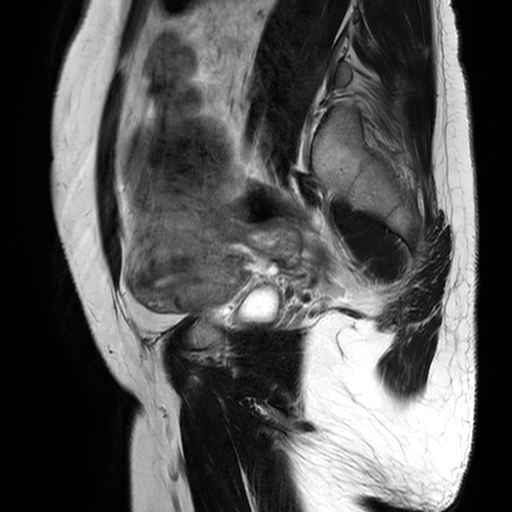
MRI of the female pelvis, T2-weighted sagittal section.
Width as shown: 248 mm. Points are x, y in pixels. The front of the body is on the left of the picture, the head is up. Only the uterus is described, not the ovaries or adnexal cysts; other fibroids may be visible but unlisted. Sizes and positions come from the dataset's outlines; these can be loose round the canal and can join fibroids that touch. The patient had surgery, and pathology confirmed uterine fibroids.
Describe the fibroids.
A myoma at (194, 162) measures 29 x 28 mm. This slice cuts it off-center. On T2 it is hypointense relative to the myometrium.
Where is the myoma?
(194, 162).
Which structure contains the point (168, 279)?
Endometrium.
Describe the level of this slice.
Level: through the edge of the endometrial canal.